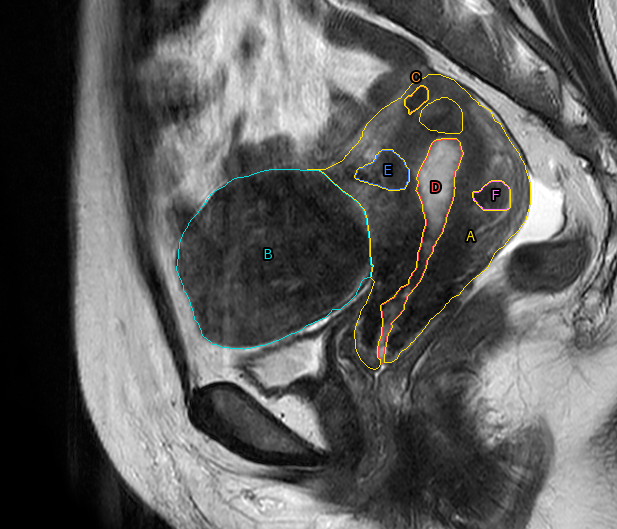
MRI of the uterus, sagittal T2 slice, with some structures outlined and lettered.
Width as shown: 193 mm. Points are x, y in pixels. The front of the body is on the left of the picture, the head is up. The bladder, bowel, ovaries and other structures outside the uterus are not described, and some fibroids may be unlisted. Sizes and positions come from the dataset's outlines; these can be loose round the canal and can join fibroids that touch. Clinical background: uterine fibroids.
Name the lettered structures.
A: myometrium and cervical stroma
B: myoma 1
C: myoma 5
D: endometrial and endocervical canal
E: myoma 2
F: myoma 4
The plane lies along the endocervical canal and up the endometrial canal. At least five myomas are seen. Myoma 1 at (268, 254): 64 x 54 mm, subserosal. Myoma 2 at (388, 170): 17 x 13 mm, in the anterior body. Myoma 3 at (444, 115): 14 x 11 mm, in the fundus, T2 isointense to the myometrium. Myoma 4 at (495, 195): 12 x 11 mm, intramural, in the posterior uterine body. Myoma 5 at (413, 102): 10 x 6 mm, at the anterior fundus.